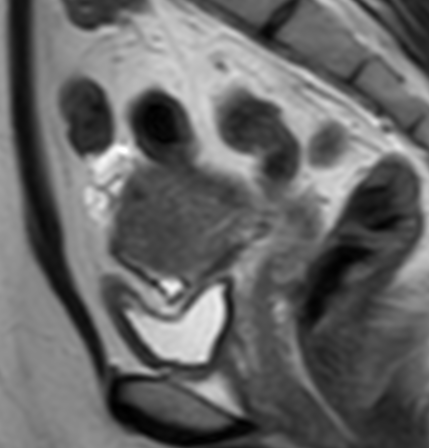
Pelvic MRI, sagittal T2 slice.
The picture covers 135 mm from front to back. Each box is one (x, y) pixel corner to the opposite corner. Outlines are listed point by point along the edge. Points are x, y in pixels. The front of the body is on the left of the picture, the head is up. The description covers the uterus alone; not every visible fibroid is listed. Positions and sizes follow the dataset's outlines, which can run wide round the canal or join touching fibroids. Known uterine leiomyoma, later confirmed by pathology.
This image runs through the lateral part of the uterus. A 5 x 4 mm intramural leiomyoma is seen at (135, 195).